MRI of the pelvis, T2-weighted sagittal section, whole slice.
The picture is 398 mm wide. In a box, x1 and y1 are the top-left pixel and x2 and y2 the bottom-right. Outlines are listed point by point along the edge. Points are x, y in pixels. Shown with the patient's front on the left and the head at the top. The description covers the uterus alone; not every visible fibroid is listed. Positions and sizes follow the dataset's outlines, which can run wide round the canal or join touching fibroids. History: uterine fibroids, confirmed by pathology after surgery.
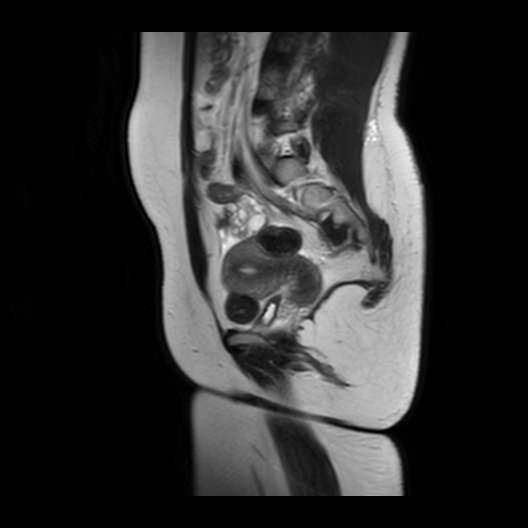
This image runs through the endometrial canal. Two leiomyomas are recorded on this image. Leiomyoma 1: 3.5 x 2.5 cm, in the posterior body just above the isthmus. Leiomyoma 2: 2.8 x 2.5 cm, subserosal, off the anterior fundus. Both are T2 hypointense to the myometrium.
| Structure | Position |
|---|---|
| whole uterus | box x1=221 y1=225 x2=321 y2=322 |
| endometrial canal | outline 242,264 253,265 259,269 258,272 255,274 250,274 249,275 248,274 242,274 237,269 |
| leiomyoma 1 | outline 267,225 283,225 296,229 301,237 300,247 289,255 273,256 268,253 256,241 257,233 |
| leiomyoma 2 | outline 232,290 241,294 246,294 256,300 258,303 258,311 251,320 246,322 237,322 228,316 226,312 226,299 |